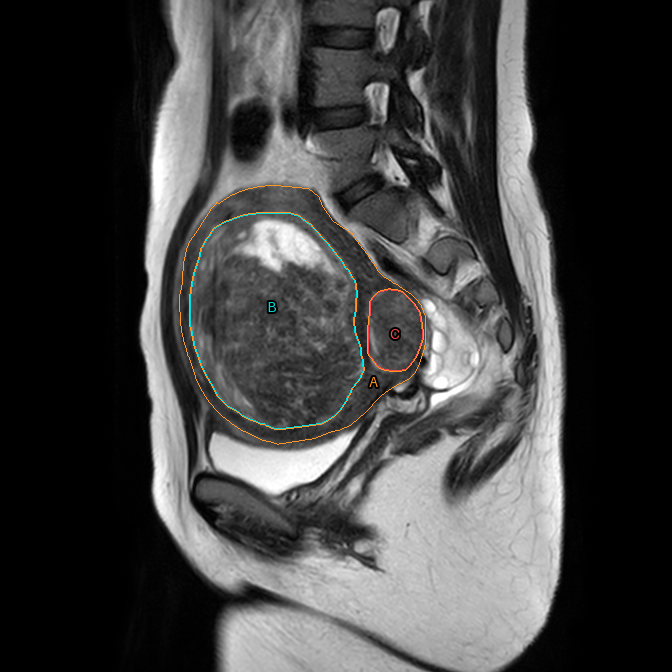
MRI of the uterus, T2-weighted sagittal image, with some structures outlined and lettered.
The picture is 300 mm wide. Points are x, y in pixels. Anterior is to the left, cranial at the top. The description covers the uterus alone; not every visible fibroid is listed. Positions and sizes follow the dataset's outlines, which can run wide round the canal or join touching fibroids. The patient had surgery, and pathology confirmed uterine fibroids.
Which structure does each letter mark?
A: myometrium
B: leiomyoma 1
C: leiomyoma 2
The plane lies through the lateral part of the uterus. This slice shows at least two leiomyomas. Leiomyoma 1 at (272, 307): 100 x 79 mm, heterogeneous T2 signal. Leiomyoma 2 at (395, 334): 37 x 26 mm.